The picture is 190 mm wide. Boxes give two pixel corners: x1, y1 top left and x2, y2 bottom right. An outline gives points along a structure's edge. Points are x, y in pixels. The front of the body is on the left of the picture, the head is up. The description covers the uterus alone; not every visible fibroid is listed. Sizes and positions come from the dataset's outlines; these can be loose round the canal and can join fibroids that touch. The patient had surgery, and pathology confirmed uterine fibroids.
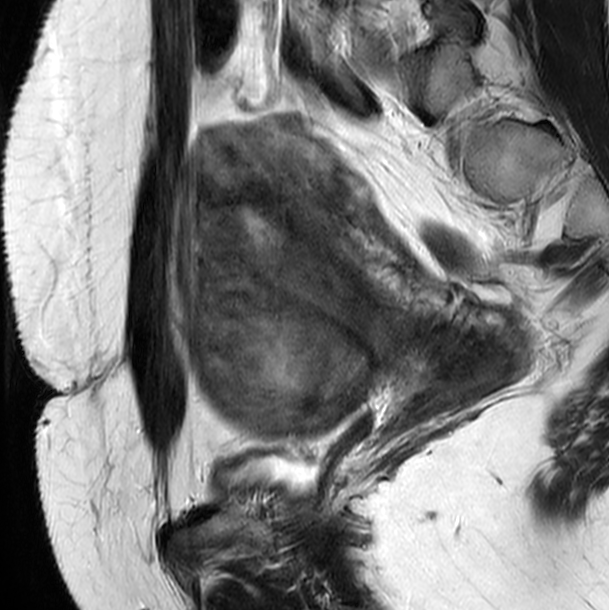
MRI of the female pelvis, T2-weighted sagittal image, close-up.
The slice passes through the endometrial canal. There is a 40 x 32 mm fibroid low in the anterior body, near the isthmus. This slice cuts it off-center.
[{"name": "uterus", "at": "outline 286,113 304,119 371,182 382,212 432,276 504,311 511,345 501,370 413,403 394,388 377,391 331,429 310,436 260,438 216,415 195,375 187,335 176,236 181,184 204,128"}, {"name": "endometrium", "at": "outline 244,207 274,226 281,234 279,239 263,244 249,241 242,221"}, {"name": "fibroid", "at": "outline 274,310 292,310 312,318 330,341 328,379 303,403 261,403 246,398 226,384 211,365 210,341 213,328 221,318"}]